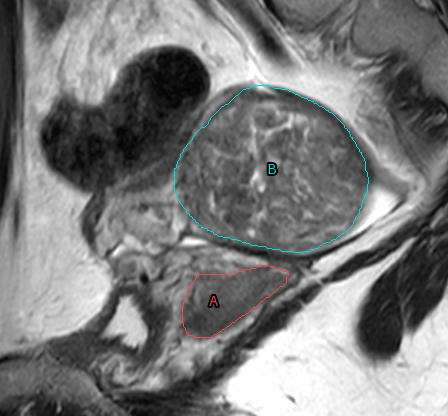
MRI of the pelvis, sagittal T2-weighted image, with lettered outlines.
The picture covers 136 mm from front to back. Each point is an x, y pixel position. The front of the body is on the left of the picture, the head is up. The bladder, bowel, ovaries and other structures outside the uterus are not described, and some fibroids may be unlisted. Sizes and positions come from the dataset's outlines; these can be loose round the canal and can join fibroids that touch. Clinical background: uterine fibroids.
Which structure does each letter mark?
A: myometrium
B: fibroid
The plane lies through the lateral part of the uterus. There is a 59 x 50 mm fibroid. It is about isointense to the myometrium on T2.